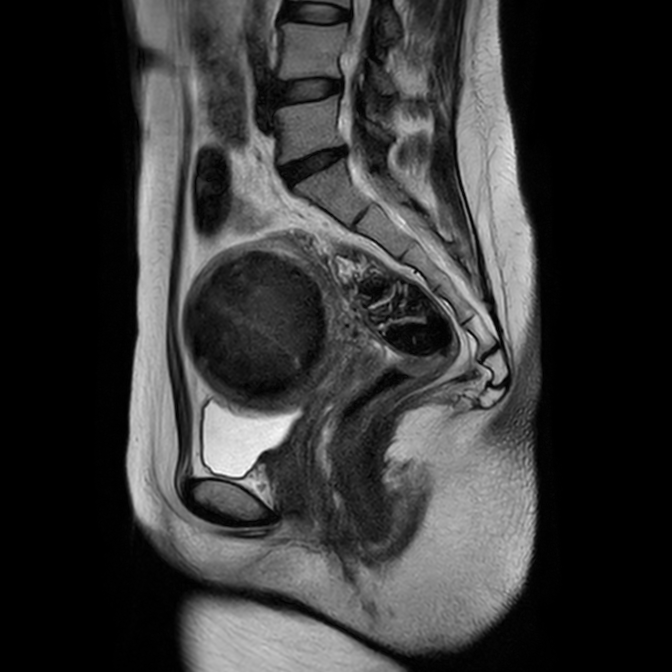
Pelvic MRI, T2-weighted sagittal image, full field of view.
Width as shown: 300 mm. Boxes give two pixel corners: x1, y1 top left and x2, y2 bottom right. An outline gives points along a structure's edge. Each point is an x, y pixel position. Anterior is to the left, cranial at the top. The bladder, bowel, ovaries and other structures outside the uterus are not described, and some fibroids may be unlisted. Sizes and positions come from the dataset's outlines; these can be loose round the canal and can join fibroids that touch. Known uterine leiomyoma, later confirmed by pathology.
This image runs through the lateral part of the uterus, away from the endometrium. There is a 64 x 60 mm fibroid. It is hypointense to the myometrium on T2.